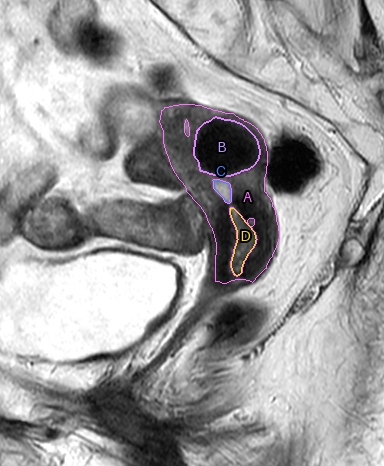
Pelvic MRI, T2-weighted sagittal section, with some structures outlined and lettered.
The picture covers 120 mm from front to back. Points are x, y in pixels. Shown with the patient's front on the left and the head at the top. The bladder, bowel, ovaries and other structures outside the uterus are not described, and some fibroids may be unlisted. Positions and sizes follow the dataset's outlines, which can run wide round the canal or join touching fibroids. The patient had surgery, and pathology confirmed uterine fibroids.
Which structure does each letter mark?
A: myometrium and cervical stroma
B: fibroid
C: canal at the isthmus
D: endocervical canal
Level: through the endocervical canal and the edge of the endometrial canal. A 2.1 x 1.9 cm fibroid is seen in the posterior uterine body at (222, 147). On T2 it is hypointense relative to the myometrium. There is a nabothian cyst of 2 mm.